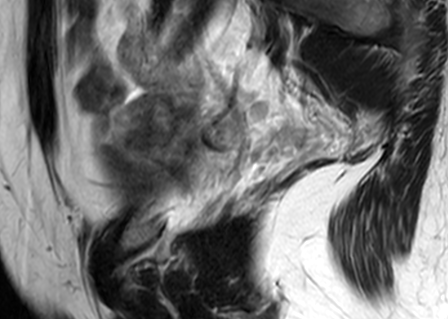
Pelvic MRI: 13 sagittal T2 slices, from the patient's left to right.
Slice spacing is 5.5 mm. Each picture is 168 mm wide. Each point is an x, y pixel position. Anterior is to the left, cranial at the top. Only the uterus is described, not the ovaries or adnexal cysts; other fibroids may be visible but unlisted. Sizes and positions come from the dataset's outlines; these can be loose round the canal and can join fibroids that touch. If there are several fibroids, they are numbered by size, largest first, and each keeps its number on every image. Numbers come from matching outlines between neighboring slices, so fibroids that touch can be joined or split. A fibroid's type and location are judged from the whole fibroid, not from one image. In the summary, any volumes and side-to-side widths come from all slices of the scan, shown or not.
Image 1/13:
This image runs through the left lateral part of the uterus, away from the endometrium. Points: myometrium (152, 150).
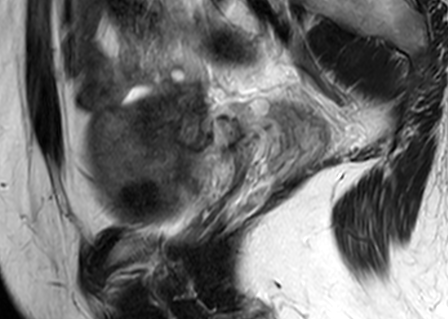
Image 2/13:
This image runs through the left lateral part of the uterus, away from the endometrium. This slice shows at least two fibroids. Fibroid 1: 25 x 20 mm, in the posterior body. Fibroid 3: 16 x 14 mm, in the left lateral body, T2 hypointense to the myometrium. Points: myometrium (121, 149), fibroid 1 (185, 120), fibroid 3 (143, 198).
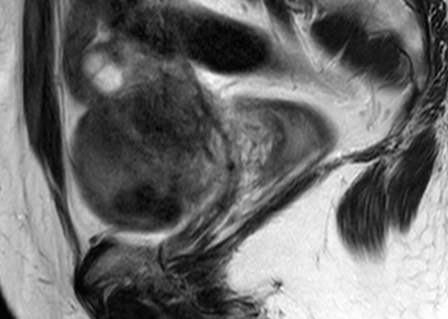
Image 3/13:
The slice passes through the left lateral part of the uterus, away from the endometrium. At least two fibroids are seen. Fibroid 1: 26 x 20 mm, in the posterior body. Fibroid 3: 25 x 14 mm, in the left lateral uterine body, T2 hypointense to the myometrium. Points: myometrium (110, 155), fibroid 1 (164, 109), fibroid 3 (139, 201).
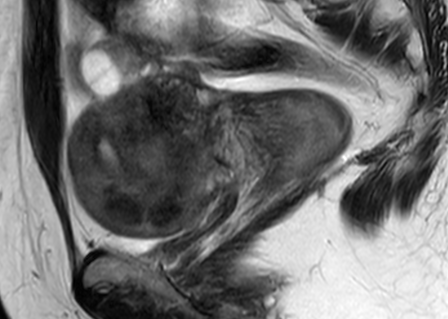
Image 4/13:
The plane lies through the body of the uterus and its endometrium. At least three fibroids are seen. Fibroid 1: 22 x 20 mm, in the posterior uterine body. Fibroid 3: 14 x 11 mm, in the left lateral body, T2 hypointense to the myometrium. Fibroid 4: 15 x 11 mm, in the anterior uterine body, T2 hypointense to the myometrium. Points: myometrium (243, 143), endometrial canal (105, 149), fibroid 1 (173, 103), fibroid 3 (165, 209), fibroid 4 (123, 207).
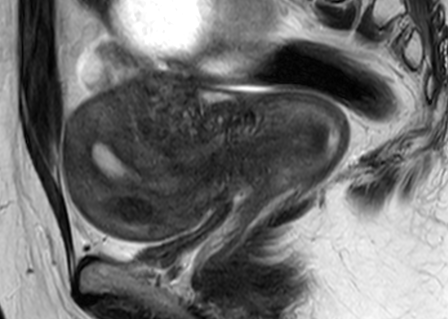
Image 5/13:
Level: through the endometrial canal. This slice shows at least two fibroids. Fibroid 1: 35 x 27 mm, in the posterior uterine body. Fibroid 4: 20 x 10 mm, in the anterior uterine body, T2 hypointense to the myometrium. Points: myometrium (257, 136), endometrial canal (111, 167), fibroid 1 (172, 119), fibroid 4 (133, 210).
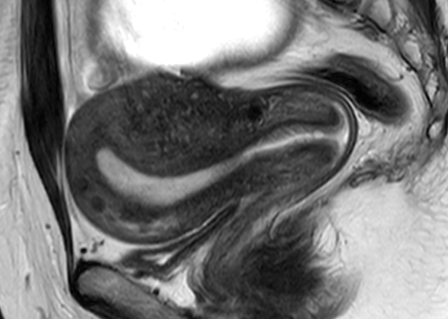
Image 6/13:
This image runs through the endometrial and endocervical canals. Five fibroids are recorded on this image. Fibroid 1: 37 x 28 mm, in the posterior body. Fibroid 4: 14 x 8 mm, in the anterior uterine body, T2 hypointense to the myometrium. Fibroid 11: 6 x 6 mm, intramural, in the posterior isthmus. Fibroid 12: 6 x 5 mm, intramural, in the anterior body just below the fundus. Fibroid 13: 6 x 5 mm, intramural, in the anterior fundus. A 3 mm nabothian cyst is seen. Points: myometrium (105, 121), endometrial canal (152, 190), fibroid 1 (165, 119), fibroid 4 (134, 213), fibroid 11 (254, 111), fibroid 12 (97, 203), fibroid 13 (81, 183), nabothian cyst (318, 134).
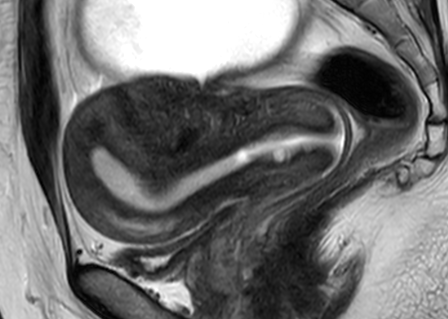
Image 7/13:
The plane lies along the endocervical canal and up the endometrial canal. This slice shows at least two fibroids. Fibroid 1: 39 x 33 mm, in the posterior body. Fibroid 6: 12 x 7 mm, at the posterior fundus, T2 hypointense to the myometrium. A 6 mm nabothian cyst is seen. Points: myometrium (238, 118), endometrial canal (127, 186), fibroid 1 (160, 128), fibroid 6 (93, 128), nabothian cyst (279, 155).
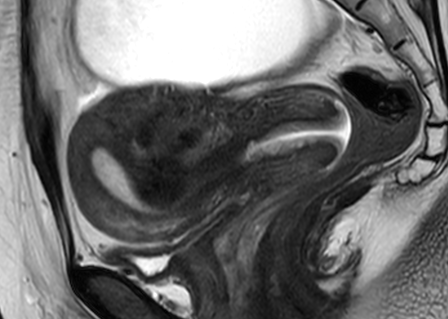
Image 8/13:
The slice passes through the endometrial and endocervical canals. At least two fibroids are seen. Fibroid 1: 26 x 23 mm, in the posterior uterine body. Fibroid 2: 24 x 20 mm, submucosal, T2 hypointense to the myometrium. Points: myometrium (216, 170), endocervical canal (285, 137), endometrial canal (107, 169), fibroid 1 (164, 118), fibroid 2 (159, 182).
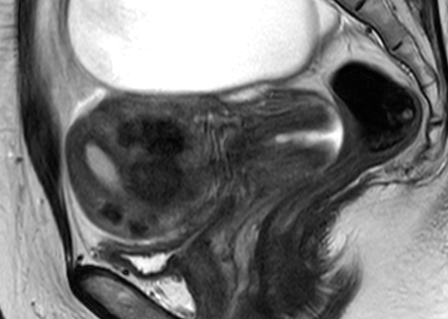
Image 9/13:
The plane lies along the endocervical canal and up the endometrial canal. This slice shows at least five fibroids. Fibroids 1 and 2: 36 x 31 mm together, as they touch, T2 hypointense to the myometrium. Fibroid 7: 10 x 10 mm, intramural, in the anterior uterine body, T2 hypointense to the myometrium. Fibroid 9: 8 x 7 mm, intramural, in the anterior uterine body. Fibroid 14: 5 x 4 mm, intramural, in the anterior uterine body. A 5 mm nabothian cyst is seen. Points: myometrium (227, 154), endometrial canal (99, 161), endocervical canal (308, 137), canal at the isthmus (271, 141), fibroids 1 and 2 (158, 181), fibroid 7 (112, 212), fibroid 9 (138, 226), fibroid 14 (152, 218), nabothian cyst (279, 137).
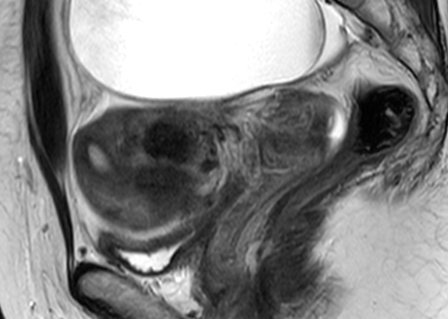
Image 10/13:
Level: through the endometrial canal. This slice shows at least three fibroids. Fibroid 1: 22 x 19 mm, in the posterior body. Fibroid 2: 16 x 10 mm, T2 hypointense to the myometrium. Fibroid 7: 7 x 5 mm, intramural, in the anterior body. Points: myometrium (118, 132), endometrial canal (97, 156), fibroid 1 (172, 138), fibroid 2 (158, 185), fibroid 7 (112, 213).
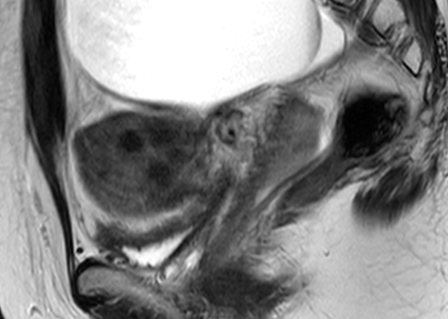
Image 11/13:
The slice passes through the right lateral part of the uterus. This slice shows at least four fibroids. Fibroid 1: 11 x 6 mm, in the posterior body. Fibroid 2: 10 x 8 mm, T2 hypointense to the myometrium. Fibroid 8: 10 x 8 mm, intramural, in the posterior body, T2 hypointense to the myometrium. Fibroid 10: 8 x 6 mm, intramural, in the posterior body. Points: myometrium (119, 181), fibroid 1 (158, 138), fibroid 2 (156, 170), fibroid 8 (129, 141), fibroid 10 (174, 155).
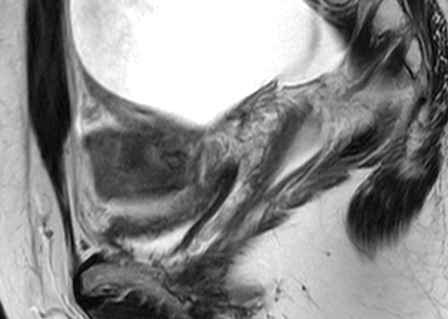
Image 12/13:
Level: through the right lateral part of the uterus. One fibroid is recorded on this image. Fibroid 5: 13 x 11 mm, intramural, in the posterior uterine body, T2 hypointense to the myometrium. Points: myometrium (174, 158), fibroid 5 (133, 158).
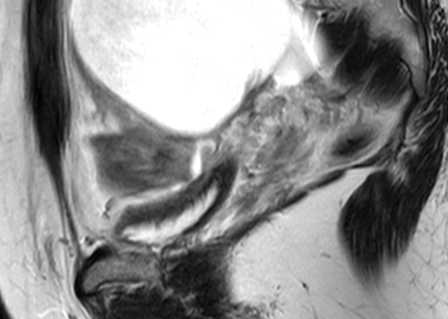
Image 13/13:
The plane lies through the right lateral part of the uterus, away from the endometrium. Points: myometrium (130, 164).
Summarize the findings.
- Anteverted uterus.
- Uterine size with any fibroids: about 104 x 62 x 72 mm, 210 mL.
- 14 fibroids are numbered.
- Fibroid 1, the largest (image 7): 39 x 33 mm, in the posterior body.
- Fibroid 2 (image 8): 24 x 20 x 22 mm, submucosal, T2 hypointense to the myometrium.
- Fibroid 3 (image 3): 25 x 14 mm, in the left lateral body, T2 hypointense to the myometrium.
- The fibroids together take up about 35 mL.
- Nabothian cysts are present, up to 6 mm.